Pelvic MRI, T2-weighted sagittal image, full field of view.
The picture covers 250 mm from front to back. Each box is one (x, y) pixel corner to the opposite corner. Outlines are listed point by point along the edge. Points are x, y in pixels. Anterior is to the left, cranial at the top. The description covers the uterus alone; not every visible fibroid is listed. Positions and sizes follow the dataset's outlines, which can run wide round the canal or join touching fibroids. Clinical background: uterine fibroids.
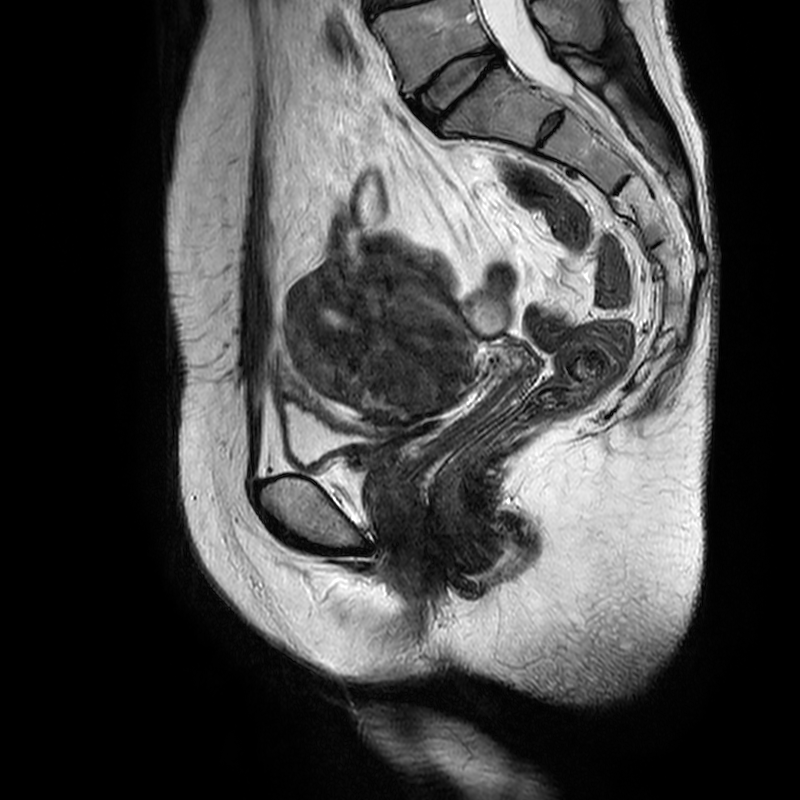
The slice passes through the endometrial canal. A fibroid measures 4.3 x 4.0 cm. It is T2 isointense to the myometrium.
Structures:
- Uterus: outline 352,248 403,259 457,307 468,373 465,386 439,408 408,418 364,410 319,394 295,367 283,322 287,293 331,255
- Endometrium: box (322, 308) to (352, 331)
- Fibroid: outline 381,287 404,287 445,304 458,310 463,322 469,351 465,386 447,403 417,417 392,416 369,407 339,333 358,321 363,300